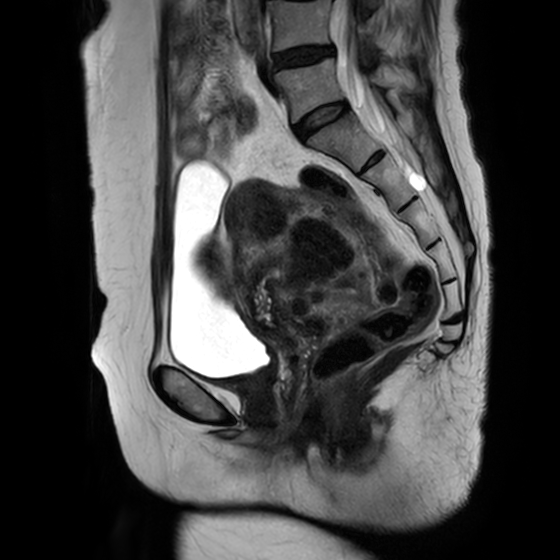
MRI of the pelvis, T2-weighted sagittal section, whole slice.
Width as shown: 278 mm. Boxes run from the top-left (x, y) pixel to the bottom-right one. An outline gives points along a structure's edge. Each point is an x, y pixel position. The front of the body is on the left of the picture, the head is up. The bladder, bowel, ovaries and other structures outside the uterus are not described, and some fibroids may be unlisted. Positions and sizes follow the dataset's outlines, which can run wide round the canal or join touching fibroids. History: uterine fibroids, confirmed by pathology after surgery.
This image runs along the endocervical canal and up the endometrial canal. In this plane the uterus measures 99 x 79 mm, fibroids included. At least six fibroids are seen. Fibroid 1 at (319, 251): 38 x 35 mm, in the anterior uterine body, T2 hypointense to the myometrium. Fibroid 2 at (271, 219): 23 x 18 mm, low in the anterior body, near the isthmus, T2 hypointense to the myometrium. Fibroid 3 at (314, 327): 14 x 11 mm, intramural, T2 hypointense to the myometrium. Fibroid 4 at (388, 293): 12 x 12 mm, intramural/subserosal, in the fundus, T2 hypointense to the myometrium. Fibroid 5 at (300, 307): 10 x 8 mm, in the posterior body, T2 hypointense to the myometrium. Fibroid 6 at (317, 297): 7 x 6 mm, submucosal.